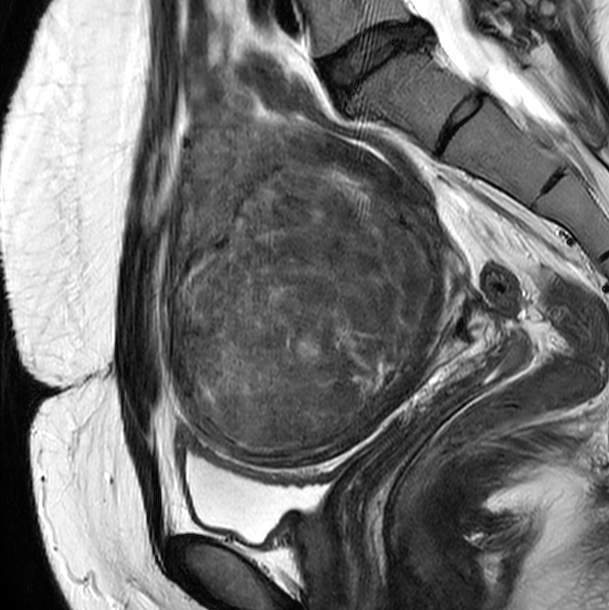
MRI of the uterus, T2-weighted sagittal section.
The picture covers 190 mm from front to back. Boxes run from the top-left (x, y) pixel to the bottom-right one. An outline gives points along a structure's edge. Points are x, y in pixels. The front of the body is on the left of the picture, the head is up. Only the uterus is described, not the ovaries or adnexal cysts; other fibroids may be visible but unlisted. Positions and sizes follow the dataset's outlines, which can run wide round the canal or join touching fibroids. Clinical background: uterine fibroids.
Findings: The plane lies through the lateral part of the uterus. There is a 9.2 x 7.7 cm fibroid. It is T2 isointense to the myometrium.
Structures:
- Whole uterus: outline 213,92 244,96 362,147 410,182 435,218 445,301 429,369 360,436 321,456 267,465 221,451 193,430 172,387 161,303 170,193 182,121
- Fibroid: outline 293,166 335,171 379,191 420,245 428,295 404,364 343,430 311,445 246,452 204,418 182,383 170,350 170,305 188,265 220,251 254,191
Impression: Uterine fibroid, 9.2 x 7.7 cm in this plane.